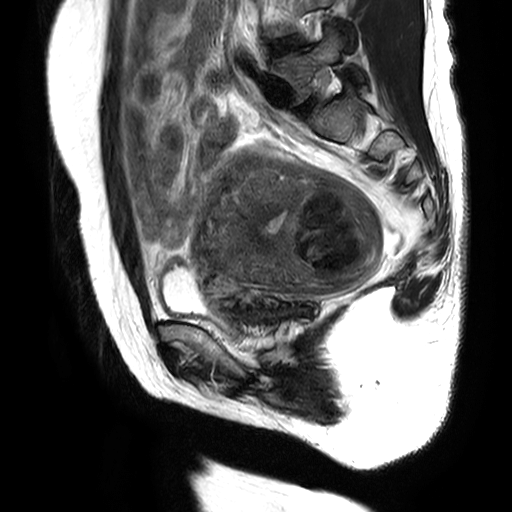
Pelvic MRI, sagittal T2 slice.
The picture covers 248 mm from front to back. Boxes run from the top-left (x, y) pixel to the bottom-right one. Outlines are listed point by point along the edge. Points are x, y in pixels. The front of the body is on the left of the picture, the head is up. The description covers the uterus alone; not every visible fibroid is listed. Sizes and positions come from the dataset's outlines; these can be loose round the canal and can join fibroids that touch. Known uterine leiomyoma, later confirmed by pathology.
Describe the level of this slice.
The plane lies through the body of the uterus and its endometrium.
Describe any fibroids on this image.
A 44 x 36 mm intramural fibroid is seen. The distance from it to the endometrium is 7 mm. It is hypointense to the myometrium on T2.
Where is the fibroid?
Box (294, 190) to (370, 276).
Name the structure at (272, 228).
Endometrium.